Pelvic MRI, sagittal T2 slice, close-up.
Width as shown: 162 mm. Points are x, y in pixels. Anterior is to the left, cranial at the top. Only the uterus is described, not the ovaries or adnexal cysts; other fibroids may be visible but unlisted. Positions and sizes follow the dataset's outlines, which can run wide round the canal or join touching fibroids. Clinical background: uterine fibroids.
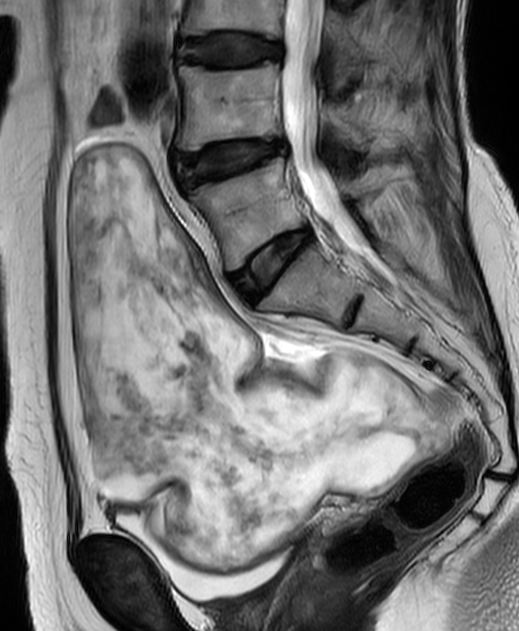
The plane lies through a fibroid, away from the endometrium. There is a 146 x 97 mm myoma. It is heterogeneous on T2, with areas of lower and higher signal.
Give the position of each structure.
Myoma: (227, 451).